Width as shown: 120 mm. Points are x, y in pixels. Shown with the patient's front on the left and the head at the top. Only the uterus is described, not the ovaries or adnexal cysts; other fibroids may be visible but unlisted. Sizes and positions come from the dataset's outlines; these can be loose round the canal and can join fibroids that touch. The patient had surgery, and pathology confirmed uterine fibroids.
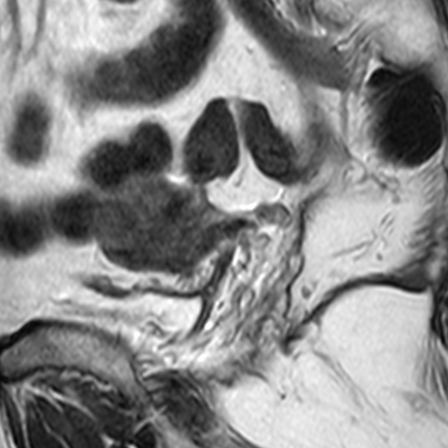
MRI of the pelvis, T2-weighted sagittal section, cropped.
This image runs through the lateral part of the uterus.
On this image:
- Myometrium: (154, 221)